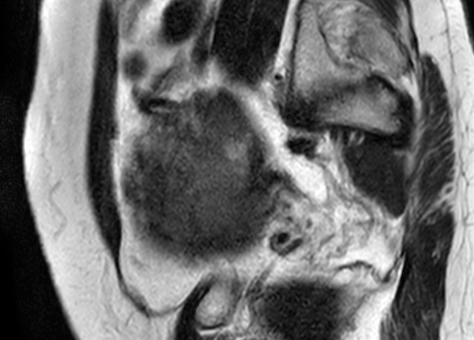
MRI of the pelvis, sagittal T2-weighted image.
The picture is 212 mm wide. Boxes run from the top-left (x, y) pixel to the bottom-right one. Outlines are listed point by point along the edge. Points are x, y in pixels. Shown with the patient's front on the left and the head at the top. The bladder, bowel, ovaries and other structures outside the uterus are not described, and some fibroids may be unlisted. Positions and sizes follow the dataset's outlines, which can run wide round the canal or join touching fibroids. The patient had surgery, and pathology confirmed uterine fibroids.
Level: through the lateral part of the uterus, away from the endometrium. A 46 x 40 mm fibroid is seen. It is about isointense to the myometrium on T2.
Whole uterus: outline 208,89 227,91 252,109 283,164 286,194 280,216 247,253 194,267 174,260 132,229 121,178 134,132 160,111.
The fibroid lies at outline 195,151 221,153 246,167 247,213 242,221 215,233 171,236 164,228 168,175 179,157.